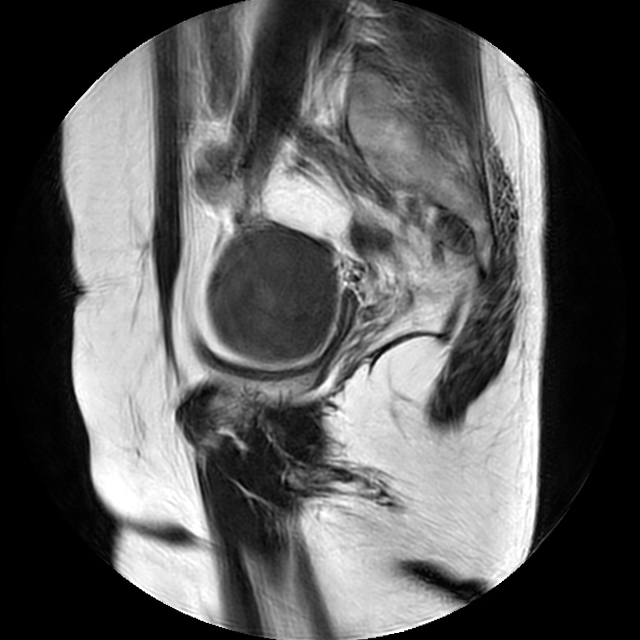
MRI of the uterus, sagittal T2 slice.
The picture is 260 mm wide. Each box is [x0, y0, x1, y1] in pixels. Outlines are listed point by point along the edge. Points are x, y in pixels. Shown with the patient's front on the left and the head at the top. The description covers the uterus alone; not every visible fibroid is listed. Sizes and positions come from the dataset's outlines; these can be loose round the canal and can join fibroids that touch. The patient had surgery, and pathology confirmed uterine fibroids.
This image runs through a fibroid, away from the endometrium. There is a 6.0 x 5.8 cm myoma.